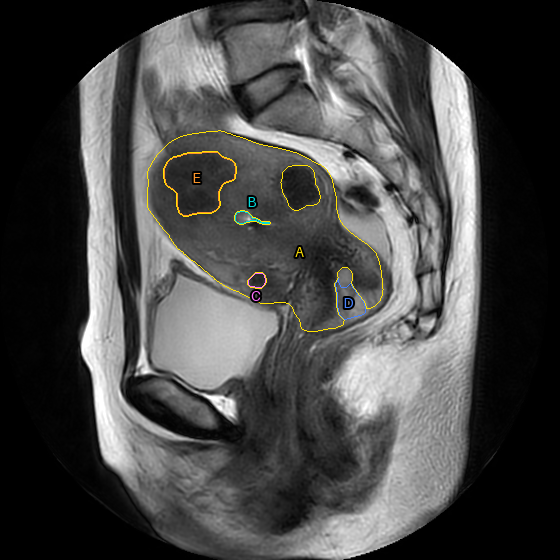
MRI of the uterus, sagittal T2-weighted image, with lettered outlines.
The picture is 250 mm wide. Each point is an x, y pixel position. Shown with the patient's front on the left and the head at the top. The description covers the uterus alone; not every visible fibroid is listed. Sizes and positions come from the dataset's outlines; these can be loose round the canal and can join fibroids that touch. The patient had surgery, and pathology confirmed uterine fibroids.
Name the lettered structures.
A: myometrium and cervical stroma
B: endometrial canal
C: leiomyoma 3
D: endocervical canal
E: leiomyoma 1
The plane lies along the endocervical canal and up the endometrial canal. Anteverted uterus. This slice shows at least three leiomyomas. Leiomyoma 1 at (197, 178): 3.3 x 3.1 cm, in the fundus, T2 hypointense to the myometrium. Leiomyoma 2 at (298, 183): 2.1 x 1.8 cm, intramural, in the posterior uterine body, T2 hypointense to the myometrium. Leiomyoma 3 at (258, 280): 9 x 7 mm, intramural, in the anterior body just above the isthmus. There is a nabothian cyst of 9 mm.